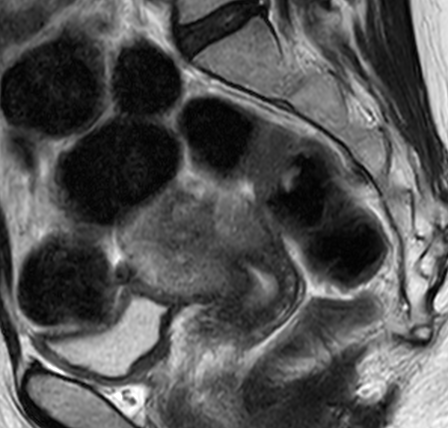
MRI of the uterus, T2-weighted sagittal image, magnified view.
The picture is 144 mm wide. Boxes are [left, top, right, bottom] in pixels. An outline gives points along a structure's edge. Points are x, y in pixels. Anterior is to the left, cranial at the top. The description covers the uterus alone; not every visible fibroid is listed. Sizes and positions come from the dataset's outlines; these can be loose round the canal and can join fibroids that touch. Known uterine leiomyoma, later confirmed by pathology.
Level: through the endocervical canal and the edge of the endometrial canal. There is an 8 x 6 mm subserosal fibroid off the anterior fundus at (124, 272).